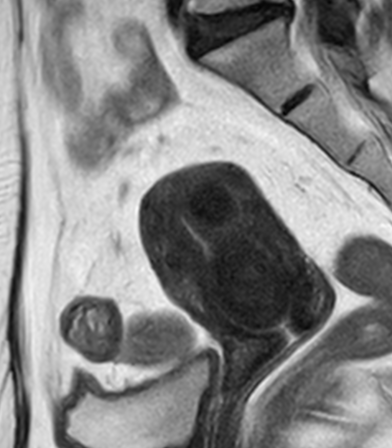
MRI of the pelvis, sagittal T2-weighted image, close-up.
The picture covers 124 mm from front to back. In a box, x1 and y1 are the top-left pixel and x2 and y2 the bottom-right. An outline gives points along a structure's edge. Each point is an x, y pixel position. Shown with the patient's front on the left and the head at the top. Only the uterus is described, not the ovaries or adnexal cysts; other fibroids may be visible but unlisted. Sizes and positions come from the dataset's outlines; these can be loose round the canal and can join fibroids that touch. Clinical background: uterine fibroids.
The slice passes through the endocervical canal and the edge of the endometrial canal. At least three leiomyomas are seen. Leiomyoma 1: 29 x 24 mm, T2 hypointense to the myometrium. Leiomyoma 2: 16 x 13 mm, intramural, in the posterior fundus, T2 hypointense to the myometrium. Leiomyoma 3: 8 x 8 mm, intramural, in the anterior uterine body.
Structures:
- Uterus: box x1=140 y1=165 x2=330 y2=348
- Endocervical canal: outline 290,298 290,321 298,331 298,334 290,339 283,339 283,336 278,331 252,333 231,321 219,308 234,323 247,329 265,329 275,326 285,316
- Endometrium: outline 181,218 203,241 209,244 209,259 206,262 203,262 201,247 195,242 181,221
- Leiomyoma 1: box x1=207 y1=245 x2=287 y2=328
- Leiomyoma 2: box x1=191 y1=181 x2=236 y2=223
- Leiomyoma 3: box x1=166 y1=245 x2=190 y2=269